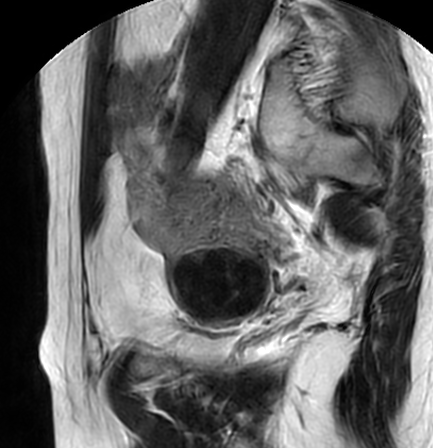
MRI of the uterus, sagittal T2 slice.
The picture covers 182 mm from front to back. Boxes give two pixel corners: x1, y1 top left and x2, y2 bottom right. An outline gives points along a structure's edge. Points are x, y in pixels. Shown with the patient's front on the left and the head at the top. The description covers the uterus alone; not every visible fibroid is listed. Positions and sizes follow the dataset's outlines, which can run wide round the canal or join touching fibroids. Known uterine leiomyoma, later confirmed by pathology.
Level: through the lateral part of the uterus, away from the endometrium. An intramural/subserosal fibroid measures 4.0 x 3.2 cm. It bulges the serosal contour. On T2 it is hypointense relative to the myometrium.